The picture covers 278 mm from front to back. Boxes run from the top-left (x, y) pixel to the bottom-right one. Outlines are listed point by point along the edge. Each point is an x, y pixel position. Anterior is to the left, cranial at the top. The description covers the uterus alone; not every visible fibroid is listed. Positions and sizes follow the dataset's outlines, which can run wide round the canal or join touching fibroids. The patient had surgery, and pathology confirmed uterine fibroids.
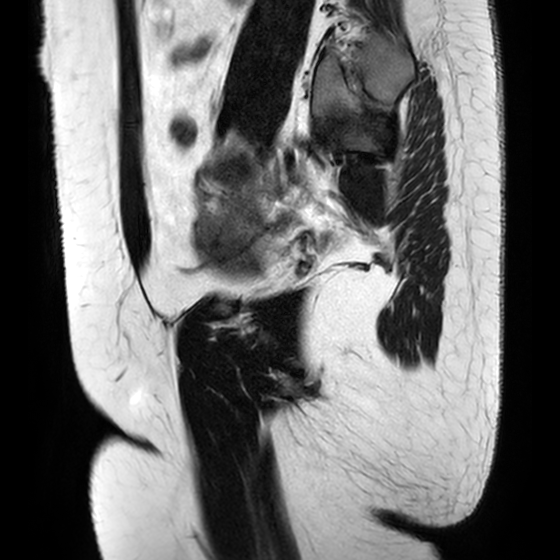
MRI of the female pelvis, T2-weighted sagittal section.
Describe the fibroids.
A 20 x 17 mm leiomyoma is seen at (234, 173). This slice cuts it off-center. On T2 it is hypointense relative to the myometrium.
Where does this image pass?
This image runs through the lateral part of the uterus.
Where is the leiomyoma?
Box (214, 154) to (250, 190).